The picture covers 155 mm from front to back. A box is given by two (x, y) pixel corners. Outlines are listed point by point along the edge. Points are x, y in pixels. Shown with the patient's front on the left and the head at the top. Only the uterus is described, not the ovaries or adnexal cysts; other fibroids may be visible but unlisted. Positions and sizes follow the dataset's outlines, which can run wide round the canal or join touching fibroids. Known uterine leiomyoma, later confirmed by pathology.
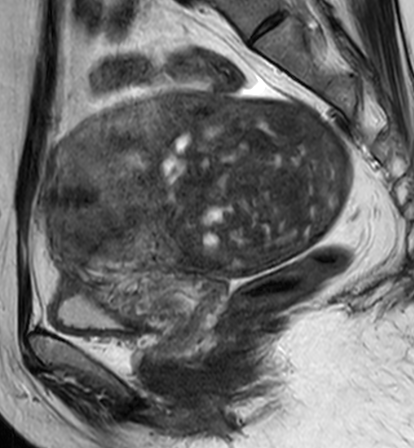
MRI of the uterus, sagittal T2-weighted image, cropped.
Level: through the endometrial and endocervical canals. A 7.1 x 6.3 cm subserosal myoma is seen. More than half of it projects beyond the myometrium.
The whole uterus occupies outline (167, 92) (228, 98) (233, 105) (295, 105) (336, 136) (347, 168) (344, 202) (316, 238) (250, 270) (215, 270) (213, 284) (171, 326) (135, 319) (100, 303) (87, 286) (65, 277) (48, 238) (51, 167) (61, 145) (84, 122).
The endometrium is seen at box (121, 150)-(146, 168).
Endocervical canal: outline (177, 292) (181, 292) (185, 295) (191, 296) (197, 300) (194, 306) (190, 310) (177, 297) (176, 295).
The myoma is seen at outline (251, 101) (295, 105) (331, 131) (345, 157) (347, 191) (335, 217) (309, 243) (250, 270) (217, 272) (191, 257) (168, 220) (164, 162) (191, 123).